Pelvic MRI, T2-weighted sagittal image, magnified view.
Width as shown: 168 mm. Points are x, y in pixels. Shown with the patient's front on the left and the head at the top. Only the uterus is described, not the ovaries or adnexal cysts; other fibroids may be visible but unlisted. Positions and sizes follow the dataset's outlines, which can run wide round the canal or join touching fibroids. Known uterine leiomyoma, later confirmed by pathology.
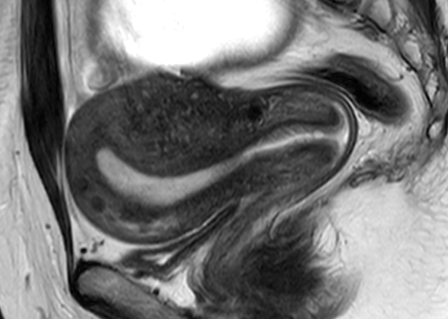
The plane lies along the endocervical canal and up the endometrial canal. The uterus lies anteverted. In this plane the uterus measures 10.4 x 6.2 cm, fibroids included. At least five fibroids are seen. Fibroid 1: 3.7 x 2.8 cm, in the posterior uterine body. Fibroid 2: 1.4 x 0.8 cm, in the anterior uterine body, T2 hypointense to the myometrium. Fibroid 3: 6 x 6 mm, intramural, at the posterior isthmus. Fibroid 4: 6 x 5 mm, intramural, high in the anterior body, near the fundus. Fibroid 5: 6 x 5 mm, intramural, at the anterior fundus. A 3 mm nabothian cyst is seen.
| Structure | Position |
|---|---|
| myometrium | (105, 121) |
| endometrium | (152, 190) |
| fibroid 1 | (165, 119) |
| fibroid 2 | (134, 213) |
| fibroid 3 | (254, 111) |
| fibroid 4 | (97, 203) |
| fibroid 5 | (81, 183) |
| nabothian cyst | (318, 134) |